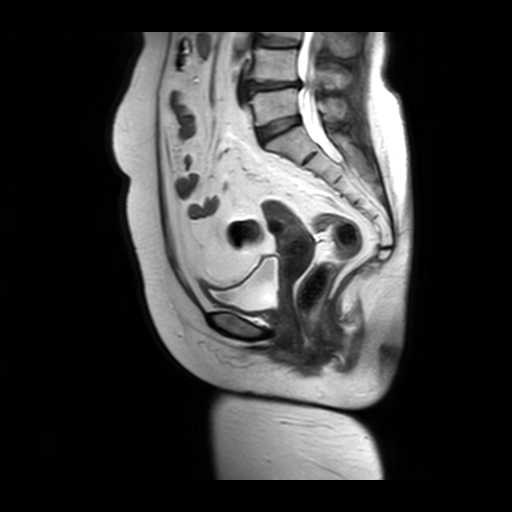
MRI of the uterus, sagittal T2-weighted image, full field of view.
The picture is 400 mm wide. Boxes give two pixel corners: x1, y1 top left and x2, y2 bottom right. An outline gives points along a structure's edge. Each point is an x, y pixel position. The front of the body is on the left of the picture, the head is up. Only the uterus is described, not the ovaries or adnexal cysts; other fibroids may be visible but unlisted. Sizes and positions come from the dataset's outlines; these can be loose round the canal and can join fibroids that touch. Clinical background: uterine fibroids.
The plane lies through the myometrium beside the endometrial canal. This slice shows at least two myomas. Myoma 1: 22 x 13 mm. Myoma 2: 15 x 13 mm, intramural/subserosal. Both are hypointense to the myometrium on T2.
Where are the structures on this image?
The whole uterus lies at box x1=261 y1=200 x2=314 y2=276.
Myoma 1 lies at box x1=282 y1=240 x2=308 y2=255.
Myoma 2 occupies box x1=267 y1=220 x2=284 y2=233.